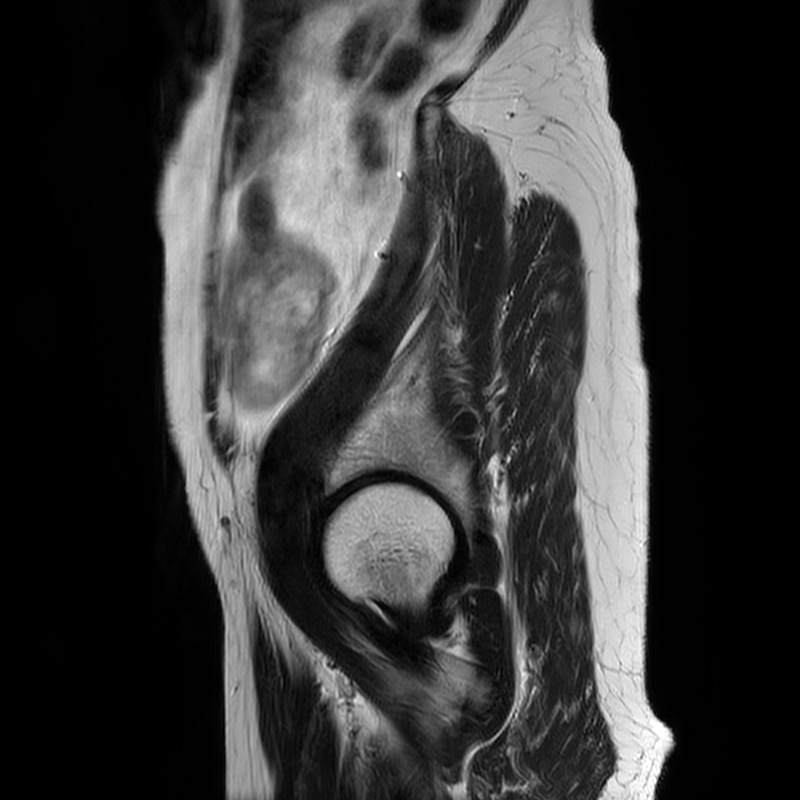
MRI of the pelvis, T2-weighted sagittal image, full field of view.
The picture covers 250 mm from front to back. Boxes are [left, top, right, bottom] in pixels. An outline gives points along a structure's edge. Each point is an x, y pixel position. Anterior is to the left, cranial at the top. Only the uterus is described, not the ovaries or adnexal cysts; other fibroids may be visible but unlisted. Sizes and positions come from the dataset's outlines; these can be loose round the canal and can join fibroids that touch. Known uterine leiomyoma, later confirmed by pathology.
This image runs through a fibroid, away from the endometrium. A fibroid measures 6.1 x 3.7 cm. It is larger on neighboring slices.
The fibroid is seen at box [217, 237, 337, 416].